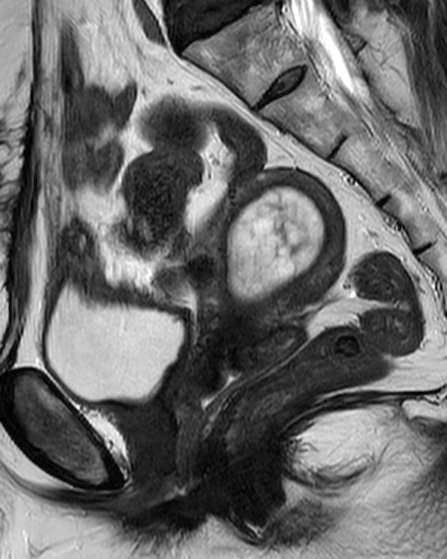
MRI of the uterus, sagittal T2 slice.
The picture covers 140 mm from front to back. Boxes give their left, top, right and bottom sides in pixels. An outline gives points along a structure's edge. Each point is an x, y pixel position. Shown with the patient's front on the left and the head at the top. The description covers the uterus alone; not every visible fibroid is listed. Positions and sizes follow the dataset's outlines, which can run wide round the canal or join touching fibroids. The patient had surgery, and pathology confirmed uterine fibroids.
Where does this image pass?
This image runs through the endometrial canal.
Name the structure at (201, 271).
Myoma.
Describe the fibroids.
A 1.1 x 0.9 cm myoma is seen in the anterior isthmus at (201, 271). It is T2 hypointense to the myometrium.
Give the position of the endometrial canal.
Box left=228, top=188, right=323, bottom=303.